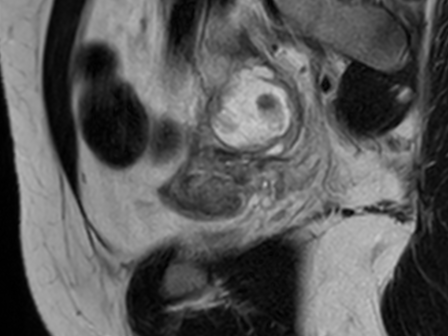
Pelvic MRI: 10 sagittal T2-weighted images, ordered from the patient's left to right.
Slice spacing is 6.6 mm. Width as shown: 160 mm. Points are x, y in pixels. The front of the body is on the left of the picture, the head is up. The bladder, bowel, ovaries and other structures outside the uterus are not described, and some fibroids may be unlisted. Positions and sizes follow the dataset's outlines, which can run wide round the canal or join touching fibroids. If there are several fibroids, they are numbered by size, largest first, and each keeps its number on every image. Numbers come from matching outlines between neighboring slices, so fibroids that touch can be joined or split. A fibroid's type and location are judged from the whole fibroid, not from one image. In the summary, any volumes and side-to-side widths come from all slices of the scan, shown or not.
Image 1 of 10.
The slice passes through the left lateral part of the uterus.
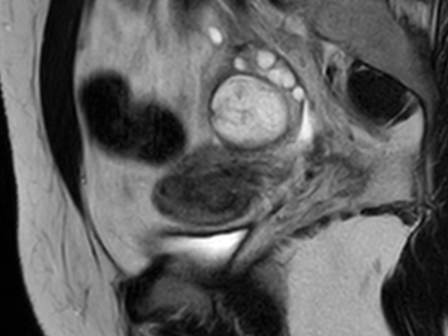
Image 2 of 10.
The plane lies through the left lateral part of the uterus.
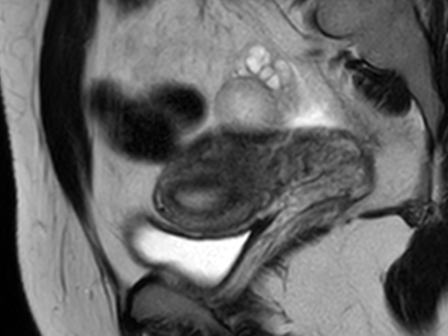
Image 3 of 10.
This image runs through the endometrial canal.
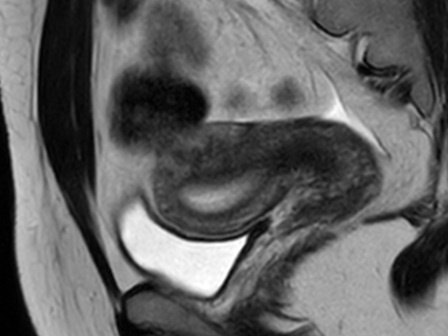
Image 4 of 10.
This image runs through the body of the uterus and its endometrium. A fibroid at the posterior fundus at (193, 144) measures 17 x 14 mm.
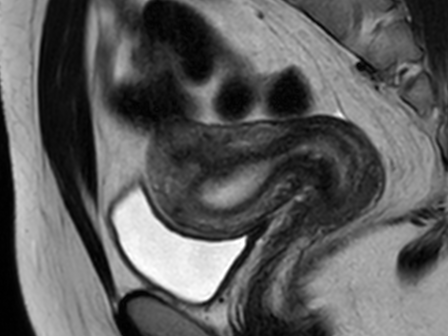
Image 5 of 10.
This image runs through the body of the uterus and its endometrium. A fibroid in the posterior fundus at (178, 138) measures 18 x 16 mm. Endometrial thickness is about 9 mm here.
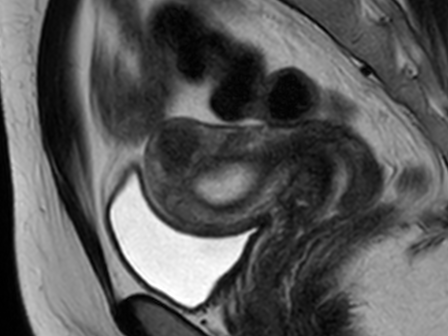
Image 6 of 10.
The slice passes along the endocervical canal and up the endometrial canal. There is a 16 x 14 mm fibroid in the posterior fundus at (175, 147). It is T2 hypointense to the myometrium. Endometrial thickness is about 10 mm here.
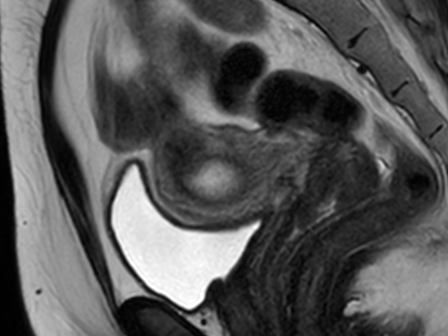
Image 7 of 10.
This image runs through the endometrial and endocervical canals. A submucosal fibroid at the posterior fundus at (186, 149) measures 18 x 16 mm. It is hypointense to the myometrium on T2.
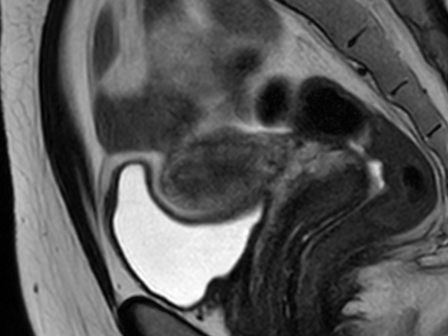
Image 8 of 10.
The plane lies through the right lateral part of the uterus, away from the endometrium.
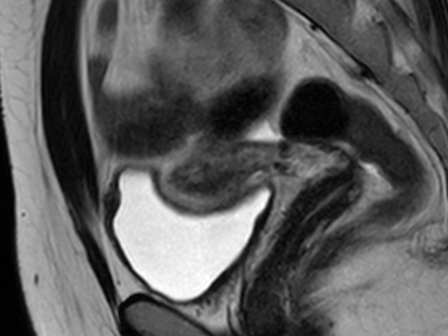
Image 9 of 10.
Level: through the right lateral part of the uterus, away from the endometrium.
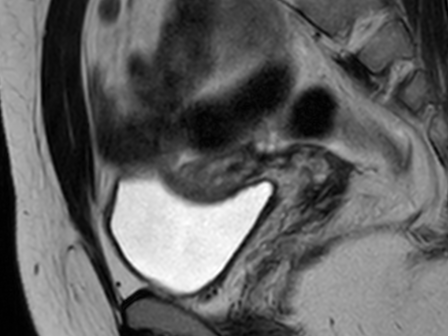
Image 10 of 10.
The plane lies through the right lateral part of the uterus, away from the endometrium.
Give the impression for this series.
The uterus lies anteverted. Uterine size with any fibroids: about 85 x 44 x 66 mm, 100 mL. A single fibroid is recorded. The fibroid (image 7): 18 x 16 mm, submucosal, in the posterior fundus, T2 hypointense to the myometrium. The diagnosis of leiomyoma was confirmed by pathology.